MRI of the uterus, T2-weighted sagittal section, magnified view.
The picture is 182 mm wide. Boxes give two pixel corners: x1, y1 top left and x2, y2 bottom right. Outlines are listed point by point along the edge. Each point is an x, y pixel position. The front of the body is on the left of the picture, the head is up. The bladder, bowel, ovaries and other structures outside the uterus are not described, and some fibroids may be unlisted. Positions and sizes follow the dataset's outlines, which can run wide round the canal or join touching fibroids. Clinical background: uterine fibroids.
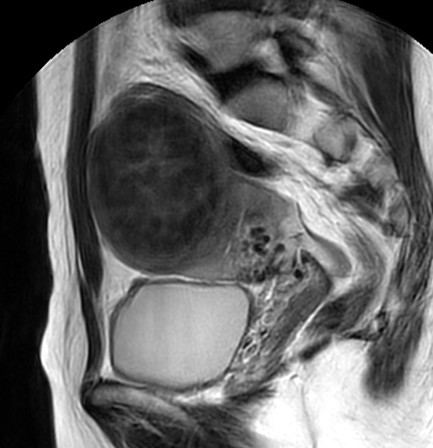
This image runs through the lateral part of the uterus, away from the endometrium. An intramural/subserosal leiomyoma measures 66 x 53 mm. It bulges the serosal contour. It is hypointense to the myometrium on T2.